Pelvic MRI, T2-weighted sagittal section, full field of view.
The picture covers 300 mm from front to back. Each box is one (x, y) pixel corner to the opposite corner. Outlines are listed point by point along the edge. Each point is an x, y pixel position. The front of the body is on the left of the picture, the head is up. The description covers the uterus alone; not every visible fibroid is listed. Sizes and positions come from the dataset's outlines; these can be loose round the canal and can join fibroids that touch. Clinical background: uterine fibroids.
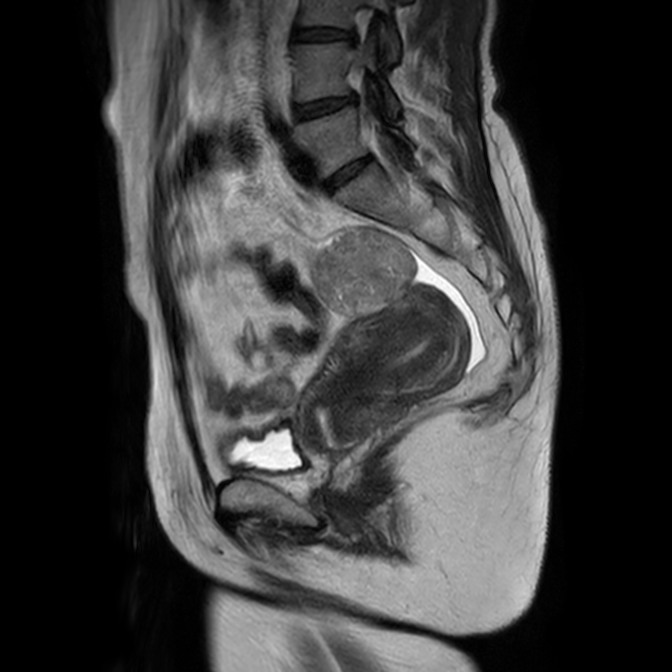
The plane lies along the endocervical canal and up the endometrial canal. The uterus lies retroverted. There is a 48 x 40 mm subserosal fibroid off the anterior fundus. It is of intermediate signal on T2. The endometrium is about 3 mm thick on this image.
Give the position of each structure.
The whole uterus is seen at box (297, 229) to (469, 458).
The endocervical canal lies at box (315, 404) to (337, 447).
The endometrial canal lies at outline 428,335 430,335 430,343 421,354 388,371 385,370 386,364 390,359 419,346.
The fibroid is seen at box (311, 229) to (416, 317).